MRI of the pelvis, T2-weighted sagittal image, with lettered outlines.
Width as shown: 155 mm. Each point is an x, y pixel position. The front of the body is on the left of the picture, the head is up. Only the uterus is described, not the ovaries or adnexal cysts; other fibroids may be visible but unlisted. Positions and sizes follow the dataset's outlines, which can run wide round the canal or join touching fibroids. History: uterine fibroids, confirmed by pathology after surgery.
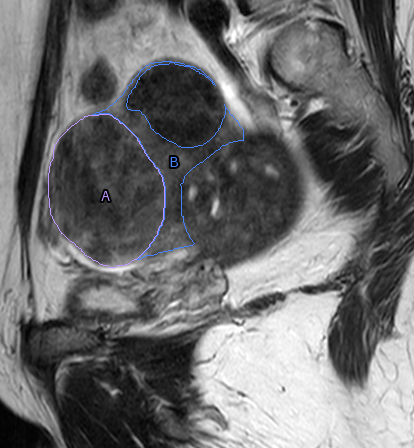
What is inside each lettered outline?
A: myoma 1
B: myometrium
This image runs through the lateral part of the uterus. At least three myomas are seen. Myoma 1 at (106, 197): 58 x 44 mm, T2 isointense to the myometrium. Myoma 2 at (248, 193): 49 x 43 mm, subserosal. Myoma 3 at (181, 105): 37 x 31 mm, intramural/subserosal, T2 hypointense to the myometrium.